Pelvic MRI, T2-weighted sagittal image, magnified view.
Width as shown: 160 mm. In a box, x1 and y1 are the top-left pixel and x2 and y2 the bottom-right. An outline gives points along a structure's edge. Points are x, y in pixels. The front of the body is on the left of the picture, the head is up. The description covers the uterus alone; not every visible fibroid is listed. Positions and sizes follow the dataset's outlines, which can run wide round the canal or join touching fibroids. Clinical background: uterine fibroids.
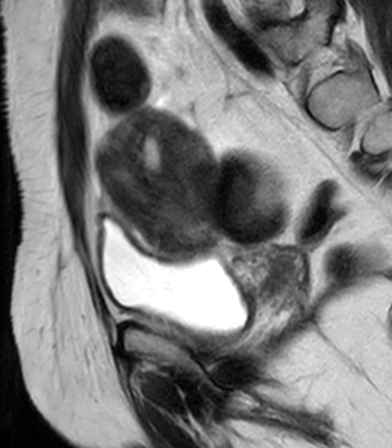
The plane lies through the body of the uterus and its endometrium.
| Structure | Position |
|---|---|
| whole uterus | box x1=95 y1=107 x2=219 y2=254 |
| endometrium | box x1=142 y1=136 x2=161 y2=172 |